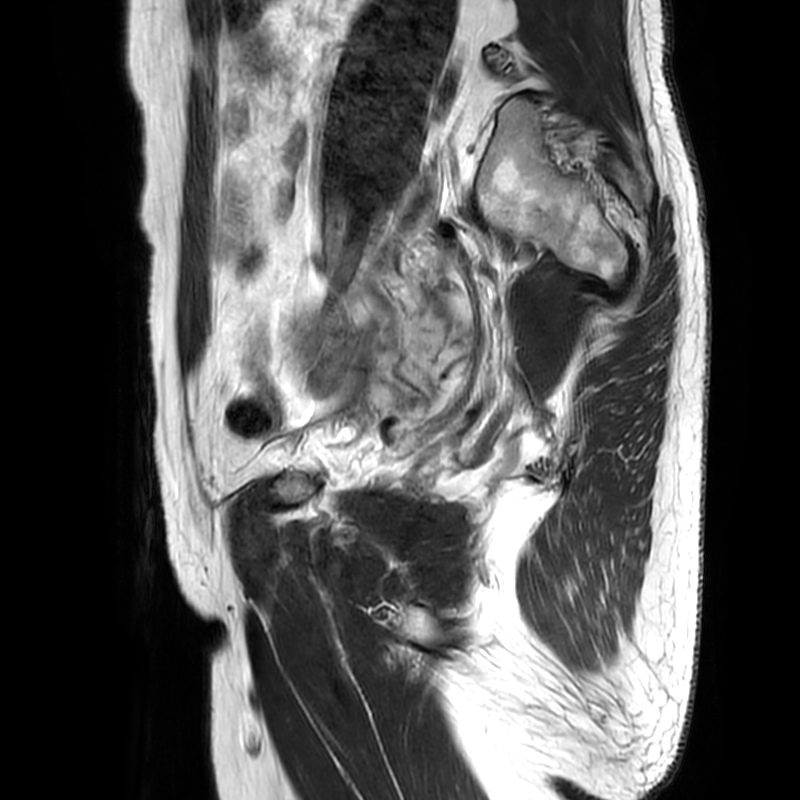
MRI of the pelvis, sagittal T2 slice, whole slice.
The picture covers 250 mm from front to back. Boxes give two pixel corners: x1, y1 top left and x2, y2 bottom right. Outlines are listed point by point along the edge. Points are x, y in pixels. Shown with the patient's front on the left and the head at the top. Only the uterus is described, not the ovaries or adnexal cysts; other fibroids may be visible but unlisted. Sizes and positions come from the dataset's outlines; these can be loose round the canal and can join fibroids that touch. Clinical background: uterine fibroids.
The plane lies through the lateral part of the uterus, away from the endometrium.
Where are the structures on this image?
The uterus is seen at box x1=279 y1=301 x2=369 y2=403.